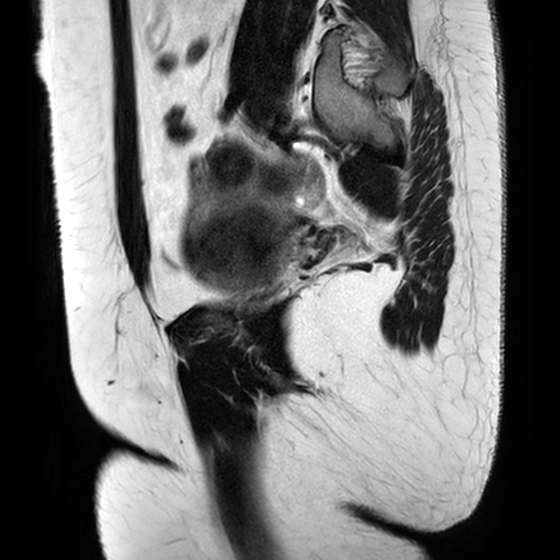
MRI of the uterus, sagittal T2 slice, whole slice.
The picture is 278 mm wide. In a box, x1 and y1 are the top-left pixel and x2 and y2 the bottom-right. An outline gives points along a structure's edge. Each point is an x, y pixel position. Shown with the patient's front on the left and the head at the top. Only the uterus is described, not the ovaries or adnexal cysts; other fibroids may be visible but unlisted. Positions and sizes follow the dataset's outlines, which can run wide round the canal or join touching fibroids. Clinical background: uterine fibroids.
This image runs through the lateral part of the uterus. At least three fibroids are seen. Fibroid 1: 44 x 40 mm. Fibroid 2: 26 x 23 mm, intramural/subserosal. Fibroid 3: 20 x 12 mm, intramural. All are hypointense to the myometrium on T2.
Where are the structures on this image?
Whole uterus: outline 227,134 238,135 259,151 306,150 323,172 323,199 291,233 290,264 261,288 208,287 194,280 180,259 192,159.
Fibroid 1 is seen at outline 240,203 253,204 275,220 278,229 276,261 267,272 252,281 211,278 197,260 193,244 195,230 208,215 226,205.
Fibroid 2 occupies outline 221,138 244,145 251,154 252,174 242,185 221,184 210,174 205,160 206,152 216,140.
Fibroid 3 is seen at outline 260,162 282,171 287,180 285,191 275,194 268,190 263,184 260,173.